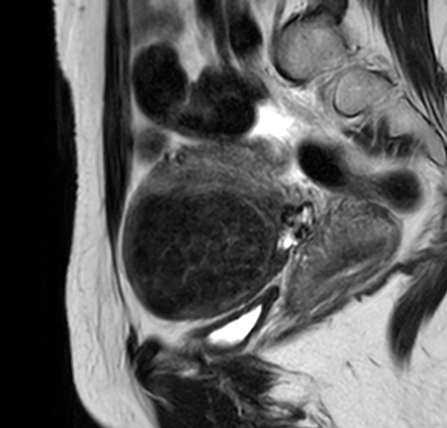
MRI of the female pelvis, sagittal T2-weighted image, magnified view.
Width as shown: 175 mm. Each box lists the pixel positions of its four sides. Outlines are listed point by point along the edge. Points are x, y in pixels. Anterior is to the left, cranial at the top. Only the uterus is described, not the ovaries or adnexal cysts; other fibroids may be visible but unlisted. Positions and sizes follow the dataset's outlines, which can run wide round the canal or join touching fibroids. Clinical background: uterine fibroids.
This image runs through the lateral part of the uterus. A 60 x 50 mm intramural/subserosal leiomyoma is seen. On T2 it is hypointense relative to the myometrium.
[{"name": "uterus", "at": "outline (202, 143) (262, 150) (306, 190) (378, 211) (390, 226) (387, 246) (306, 285) (298, 285) (293, 265) (279, 266) (247, 298) (212, 313) (169, 316) (150, 309) (123, 260) (127, 221) (141, 186) (162, 160)"}, {"name": "leiomyoma", "at": "outline (204, 192) (232, 195) (270, 222) (268, 270) (250, 290) (212, 313) (159, 313) (138, 297) (123, 260) (128, 217) (152, 195)"}]